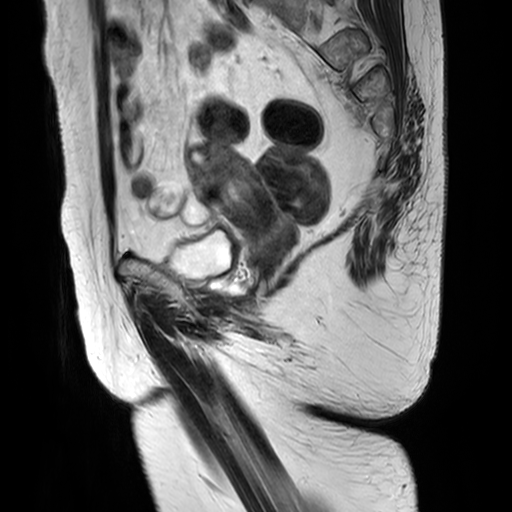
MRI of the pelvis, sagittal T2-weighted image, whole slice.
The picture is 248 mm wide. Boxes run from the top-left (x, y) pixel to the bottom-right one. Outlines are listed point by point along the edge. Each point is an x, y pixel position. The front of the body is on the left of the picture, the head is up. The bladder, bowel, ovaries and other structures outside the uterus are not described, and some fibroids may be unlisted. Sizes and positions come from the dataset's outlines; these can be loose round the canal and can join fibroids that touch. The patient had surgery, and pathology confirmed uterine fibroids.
Level: through the body of the uterus and its endometrium. Two fibroids are recorded on this image. Fibroid 1: 44 x 29 mm, at the posterior isthmus. Fibroid 2: 9 x 8 mm, in the anterior body.
The uterus lies at outline 206,140 231,146 253,164 267,148 278,147 311,156 326,171 330,182 326,214 313,224 295,225 296,241 269,277 261,278 246,264 249,246 238,228 194,194 184,152 194,142.
The endometrium (part 1) lies at outline 228,183 230,183 232,185 232,187 237,196 245,201 249,205 252,210 252,213 250,209 244,203 235,200 229,194 228,192.
The endometrium (part 2) lies at box (191, 151) to (202, 162).
Fibroid 1 lies at outline 269,147 311,156 325,169 330,200 326,214 315,223 295,221 274,200 256,167.
Fibroid 2 is seen at box (204, 185) to (219, 201).